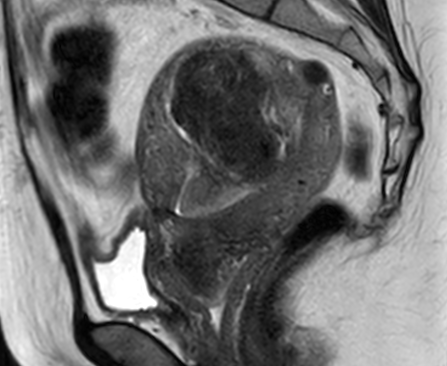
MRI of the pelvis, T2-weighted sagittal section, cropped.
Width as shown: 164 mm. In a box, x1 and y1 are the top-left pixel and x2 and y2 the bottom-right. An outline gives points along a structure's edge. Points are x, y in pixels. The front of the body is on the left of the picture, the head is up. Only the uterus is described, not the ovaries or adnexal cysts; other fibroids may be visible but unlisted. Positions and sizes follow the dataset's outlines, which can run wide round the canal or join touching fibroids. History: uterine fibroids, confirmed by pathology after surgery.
This image runs through the endometrial canal. There is a 64 x 52 mm submucosal myoma. It borders the endometrium but lies partly within the myometrium.
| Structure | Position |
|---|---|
| uterus | outline 224,35 275,43 327,74 336,94 339,151 317,192 286,221 231,246 232,281 223,298 192,308 159,275 167,231 144,198 136,127 151,80 169,54 197,39 |
| endometrium | outline 191,170 198,170 198,172 191,175 187,179 181,196 181,212 182,213 198,213 215,208 221,203 232,198 241,186 243,185 258,185 248,193 218,210 196,217 180,215 175,213 175,206 185,176 |
| myoma | outline 217,48 252,55 274,86 291,130 291,162 275,181 243,184 215,207 182,212 185,189 202,158 174,129 167,97 178,69 197,52 |